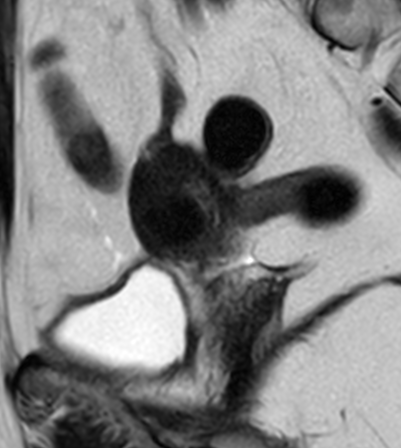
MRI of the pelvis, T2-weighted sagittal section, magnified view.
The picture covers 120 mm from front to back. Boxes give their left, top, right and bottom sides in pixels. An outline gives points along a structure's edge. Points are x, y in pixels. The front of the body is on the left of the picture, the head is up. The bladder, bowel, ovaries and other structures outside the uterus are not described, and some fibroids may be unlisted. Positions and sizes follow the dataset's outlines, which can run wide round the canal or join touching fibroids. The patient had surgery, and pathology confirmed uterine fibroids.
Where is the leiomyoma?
Box left=148, top=199, right=200, bottom=245.
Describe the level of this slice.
The plane lies through the lateral part of the uterus, away from the endometrium.
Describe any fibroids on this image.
An intramural leiomyoma at (171, 226) measures 1.6 x 1.2 cm. It is hypointense to the myometrium on T2.